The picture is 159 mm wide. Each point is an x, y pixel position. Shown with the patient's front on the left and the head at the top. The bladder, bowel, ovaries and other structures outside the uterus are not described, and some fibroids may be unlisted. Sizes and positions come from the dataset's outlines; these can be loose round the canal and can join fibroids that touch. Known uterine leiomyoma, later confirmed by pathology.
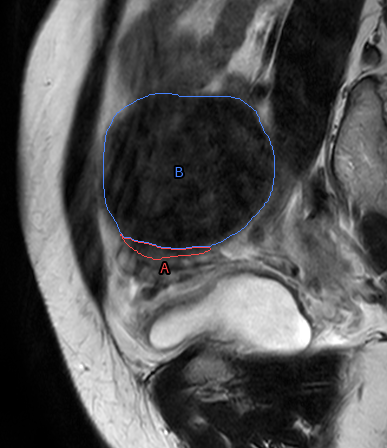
MRI of the pelvis, sagittal T2 slice, with lettered outlines.
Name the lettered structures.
A: myometrium
B: fibroid
Level: through the lateral part of the uterus. There is a 7.5 x 7.0 cm fibroid. It is T2 hypointense to the myometrium.